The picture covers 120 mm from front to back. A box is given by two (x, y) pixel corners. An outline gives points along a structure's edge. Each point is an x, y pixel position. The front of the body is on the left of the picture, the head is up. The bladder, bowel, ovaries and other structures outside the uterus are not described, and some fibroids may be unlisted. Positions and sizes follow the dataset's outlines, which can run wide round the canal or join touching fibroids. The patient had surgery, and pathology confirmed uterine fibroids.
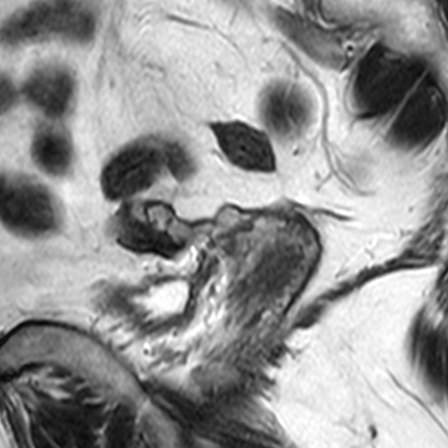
MRI of the pelvis, T2-weighted sagittal section, cropped.
The slice passes through the lateral part of the uterus, away from the endometrium.
Whole uterus: box (116, 199)-(319, 286).